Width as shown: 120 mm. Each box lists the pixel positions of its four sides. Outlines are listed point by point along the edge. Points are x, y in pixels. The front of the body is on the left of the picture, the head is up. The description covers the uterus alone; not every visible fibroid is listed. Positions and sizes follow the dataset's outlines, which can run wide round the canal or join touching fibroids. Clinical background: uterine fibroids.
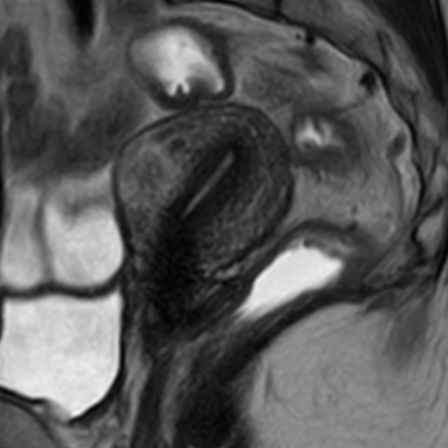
MRI of the uterus, T2-weighted sagittal section, magnified view.
This image runs through the body of the uterus and its endometrium. An intramural/subserosal fibroid in the anterior body just above the isthmus at (150, 178) measures 2.1 x 1.8 cm. It lies mostly within the myometrium and has a subserosal part. It has intermediate T2 signal.